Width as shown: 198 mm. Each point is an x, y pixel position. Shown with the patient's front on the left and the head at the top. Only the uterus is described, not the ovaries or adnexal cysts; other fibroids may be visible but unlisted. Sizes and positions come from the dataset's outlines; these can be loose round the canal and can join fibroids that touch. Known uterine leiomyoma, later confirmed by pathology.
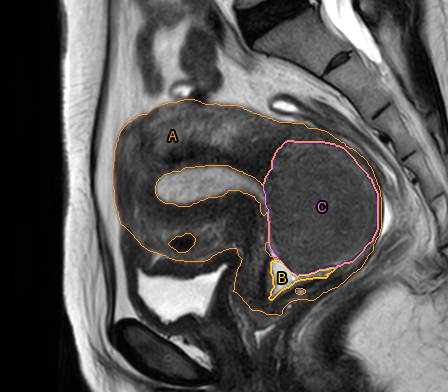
Pelvic MRI, T2-weighted sagittal section, with lettered outlines.
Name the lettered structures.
A: myometrium and cervical stroma
B: endocervical canal
C: fibroid 1
The slice passes through the endometrial and endocervical canals. Anteverted uterus. At least two fibroids are seen. Fibroid 1 at (323, 208): 61 x 54 mm, transmural (submucosal/subserosal), in the posterior body. Fibroid 2 at (181, 244): 12 x 8 mm, intramural, in the anterior body, T2 hypointense to the myometrium. There are nabothian cysts, up to 4 mm.